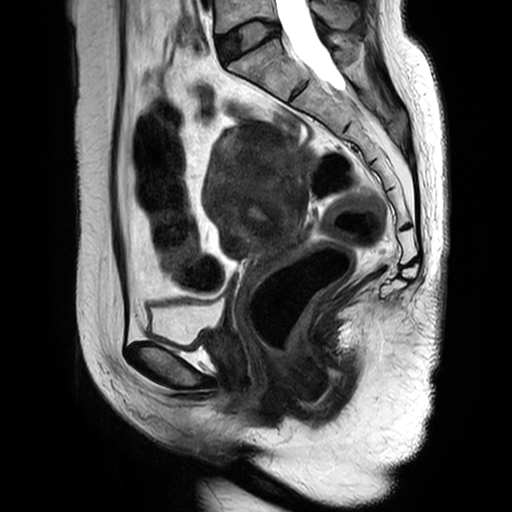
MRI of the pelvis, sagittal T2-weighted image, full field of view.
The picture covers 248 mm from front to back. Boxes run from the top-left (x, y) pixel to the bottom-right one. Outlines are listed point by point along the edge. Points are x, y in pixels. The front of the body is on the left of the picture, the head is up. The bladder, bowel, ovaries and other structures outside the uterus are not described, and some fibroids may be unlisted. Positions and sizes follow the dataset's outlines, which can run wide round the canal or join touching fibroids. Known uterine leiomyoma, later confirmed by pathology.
The slice passes through the canal at the isthmus. At least three fibroids are seen. Fibroid 1: 2.6 x 1.6 cm, intramural/subserosal, T2 hypointense to the myometrium. Fibroid 2: 2.0 x 1.3 cm, intramural/subserosal. Fibroid 3: 1.8 x 1.2 cm, intramural/subserosal. Fibroid 1 lies mostly within the myometrium and has a subserosal part.
The uterus lies at box (202, 119) to (308, 260).
The canal at the isthmus lies at box (246, 203) to (273, 223).
Fibroid 1 is seen at box (235, 119) to (285, 149).
Fibroid 2 is seen at box (281, 175) to (307, 210).
Fibroid 3 occupies box (220, 228) to (249, 260).